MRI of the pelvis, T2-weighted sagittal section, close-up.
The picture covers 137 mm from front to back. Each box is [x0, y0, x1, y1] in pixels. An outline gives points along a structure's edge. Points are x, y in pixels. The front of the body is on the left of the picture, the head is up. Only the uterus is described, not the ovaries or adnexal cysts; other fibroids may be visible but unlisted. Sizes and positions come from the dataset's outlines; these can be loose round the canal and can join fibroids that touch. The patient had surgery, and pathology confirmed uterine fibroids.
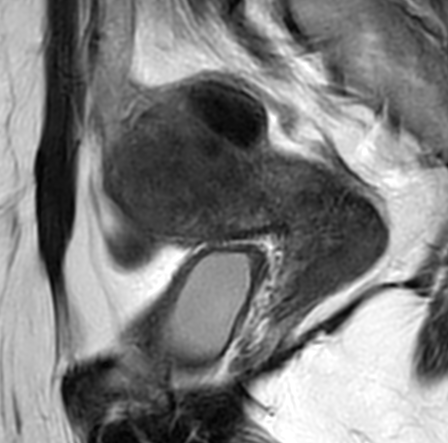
The slice passes through the lateral part of the uterus, away from the endometrium. This slice shows at least two leiomyomas. Leiomyoma 1: 25 x 14 mm, intramural/subserosal, T2 hypointense to the myometrium. Leiomyoma 2: 12 x 11 mm, intramural/subserosal, T2 isointense to the myometrium.
Whole uterus: outline 195,82 222,82 259,104 273,150 317,163 378,215 382,239 365,263 311,269 275,236 169,243 146,267 122,268 113,260 105,195 110,124 145,97.
Leiomyoma 1 lies at outline 195,92 220,92 252,105 259,112 259,133 252,145 242,149 228,142 194,113 189,97.
Leiomyoma 2 occupies outline 124,236 133,236 145,243 147,247 147,260 143,266 122,268 113,260 113,243.